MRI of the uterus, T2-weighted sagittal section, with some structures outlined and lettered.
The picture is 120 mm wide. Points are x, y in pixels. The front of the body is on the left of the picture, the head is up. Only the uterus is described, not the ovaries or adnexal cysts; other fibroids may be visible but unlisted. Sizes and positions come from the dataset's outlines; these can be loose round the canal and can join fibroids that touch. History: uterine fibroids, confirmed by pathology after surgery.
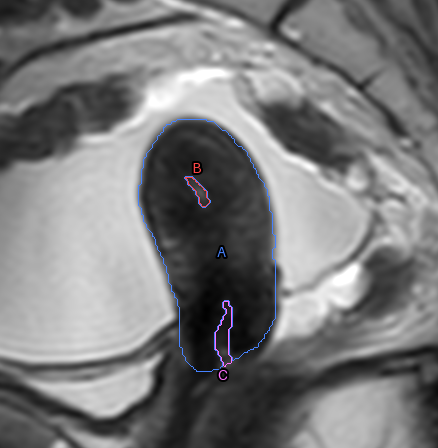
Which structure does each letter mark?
A: myometrium and cervical stroma
B: endometrial canal
C: endocervical canal
The plane lies through the endocervical canal and the edge of the endometrial canal.